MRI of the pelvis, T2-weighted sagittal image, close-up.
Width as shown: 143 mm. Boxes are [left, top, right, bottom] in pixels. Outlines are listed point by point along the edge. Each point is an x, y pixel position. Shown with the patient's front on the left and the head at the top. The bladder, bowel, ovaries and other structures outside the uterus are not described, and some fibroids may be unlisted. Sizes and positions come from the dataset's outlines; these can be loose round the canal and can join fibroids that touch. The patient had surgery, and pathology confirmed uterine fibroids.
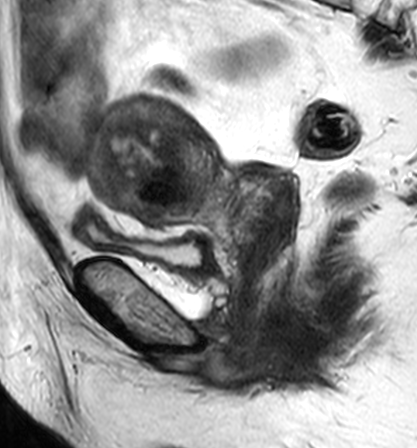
This image runs through the myometrium, at the margin of the endometrial canal. A 1.8 x 1.3 cm intramural fibroid is seen. It is T2 hypointense to the myometrium.
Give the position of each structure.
The uterus occupies box [83, 96, 295, 279].
The endometrial canal lies at outline 131,140 134,140 147,149 154,158 155,162 149,162.
The fibroid lies at box [137, 168, 188, 200].